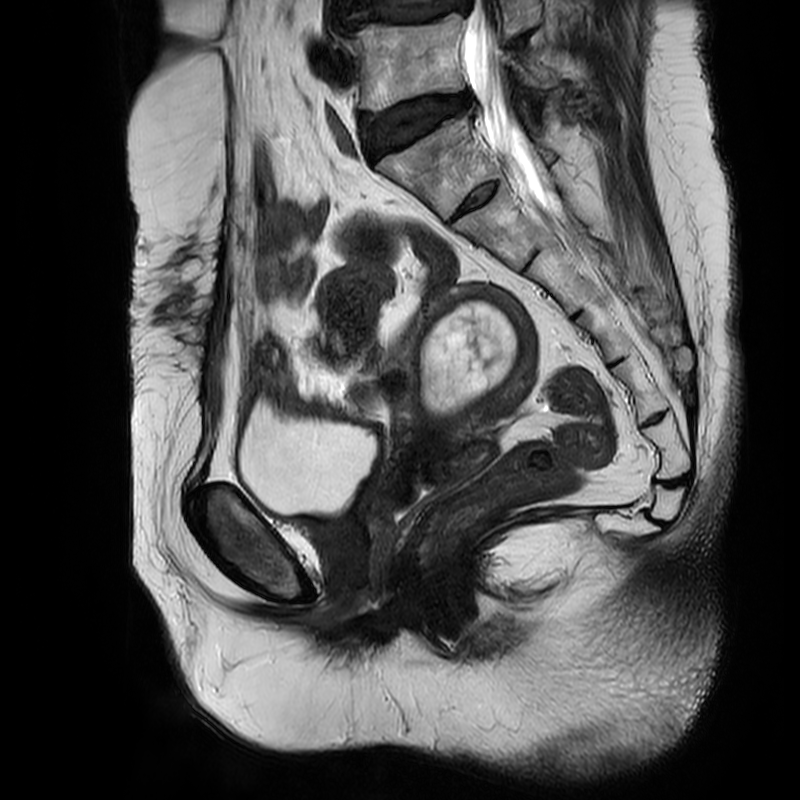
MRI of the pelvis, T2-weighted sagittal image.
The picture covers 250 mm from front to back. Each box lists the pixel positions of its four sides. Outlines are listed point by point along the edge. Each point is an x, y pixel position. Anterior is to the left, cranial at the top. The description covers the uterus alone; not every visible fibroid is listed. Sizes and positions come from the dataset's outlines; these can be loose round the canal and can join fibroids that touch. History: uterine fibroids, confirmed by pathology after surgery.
The slice passes through the body of the uterus and its endometrium. An 11 x 10 mm fibroid is seen in the anterior isthmus. It is T2 hypointense to the myometrium.
The whole uterus is seen at outline (462, 281) (495, 283) (526, 306) (538, 339) (537, 377) (511, 416) (465, 446) (455, 479) (423, 489) (394, 512) (378, 368) (417, 307).
The endometrium is seen at outline (467, 302) (502, 311) (515, 336) (514, 356) (493, 388) (460, 411) (436, 415) (421, 402) (422, 345) (437, 321).
Fibroid: box left=380, top=369, right=409, bottom=402.